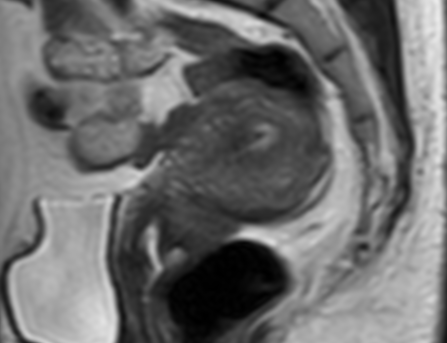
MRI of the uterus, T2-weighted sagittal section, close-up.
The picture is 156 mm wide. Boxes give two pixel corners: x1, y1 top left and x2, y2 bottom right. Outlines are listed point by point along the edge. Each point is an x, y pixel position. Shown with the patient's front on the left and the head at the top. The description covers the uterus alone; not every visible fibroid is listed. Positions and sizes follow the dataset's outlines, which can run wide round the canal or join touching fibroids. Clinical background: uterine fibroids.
The plane lies through the endometrial and endocervical canals. The uterus is retroverted. In this plane the uterus measures 88 x 52 mm.
The uterus with any fibroids lies at outline 240,80 296,93 307,104 331,152 326,171 287,216 234,223 197,210 188,218 190,236 158,266 124,275 126,197 208,95.
Endometrium: box x1=244 y1=123 x2=277 y2=150.
The endocervical canal occupies box x1=142 y1=222 x2=161 y2=271.